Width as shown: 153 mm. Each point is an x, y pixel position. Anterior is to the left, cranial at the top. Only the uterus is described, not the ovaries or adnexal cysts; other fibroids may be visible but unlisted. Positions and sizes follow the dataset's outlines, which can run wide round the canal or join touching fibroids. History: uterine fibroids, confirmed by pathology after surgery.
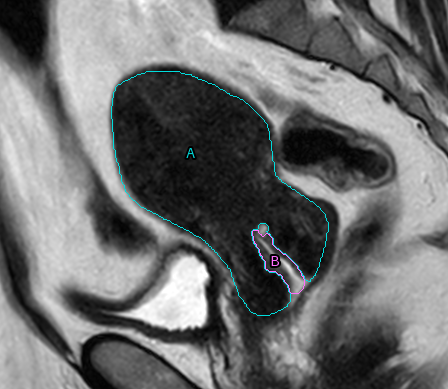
MRI of the female pelvis, T2-weighted sagittal image, with lettered outlines.
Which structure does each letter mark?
A: myometrium and cervical stroma
B: endocervical canal
Level: through the cervix and its canal but beside the endometrium. There is a nabothian cyst of 4 mm.